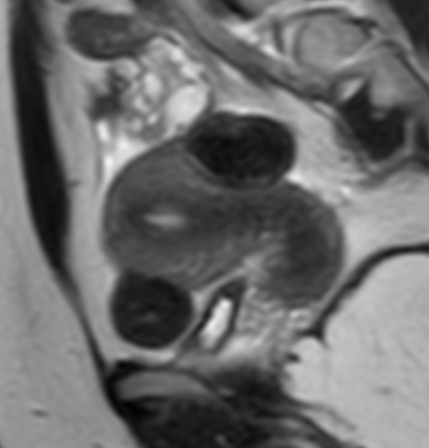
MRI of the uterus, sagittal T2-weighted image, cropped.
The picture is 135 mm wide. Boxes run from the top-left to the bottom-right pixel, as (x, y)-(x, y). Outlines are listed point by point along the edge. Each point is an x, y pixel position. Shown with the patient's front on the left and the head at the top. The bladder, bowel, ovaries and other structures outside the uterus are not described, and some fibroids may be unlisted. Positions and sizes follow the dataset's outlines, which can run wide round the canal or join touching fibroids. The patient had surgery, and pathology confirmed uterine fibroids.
This image runs through the body of the uterus and its endometrium. At least two fibroids are seen. Fibroid 1 at (236, 147): 3.5 x 2.5 cm, low in the posterior body, near the isthmus. Fibroid 2 at (150, 311): 2.8 x 2.5 cm, subserosal, off the anterior fundus. Both are hypointense to the myometrium on T2.